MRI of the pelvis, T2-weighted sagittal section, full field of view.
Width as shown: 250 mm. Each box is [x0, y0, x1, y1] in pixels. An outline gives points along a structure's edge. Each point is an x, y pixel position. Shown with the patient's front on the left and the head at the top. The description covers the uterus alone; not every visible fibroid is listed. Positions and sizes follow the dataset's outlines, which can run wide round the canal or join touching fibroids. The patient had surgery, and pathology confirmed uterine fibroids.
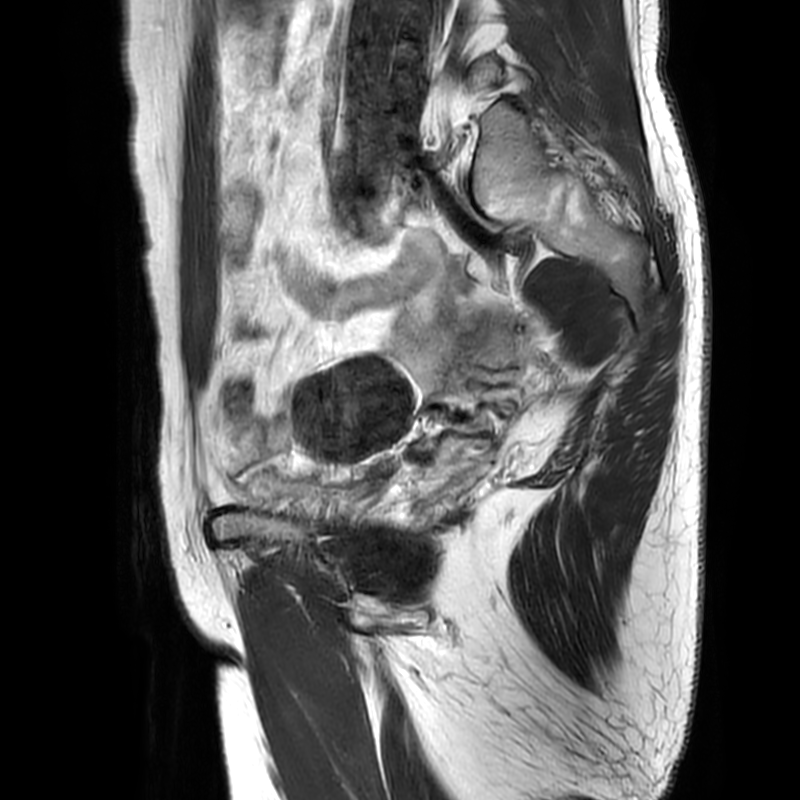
The plane lies through the lateral part of the uterus, away from the endometrium. A 40 x 33 mm subserosal fibroid is seen. More than half of it projects beyond the myometrium. It is hypointense to the myometrium on T2.